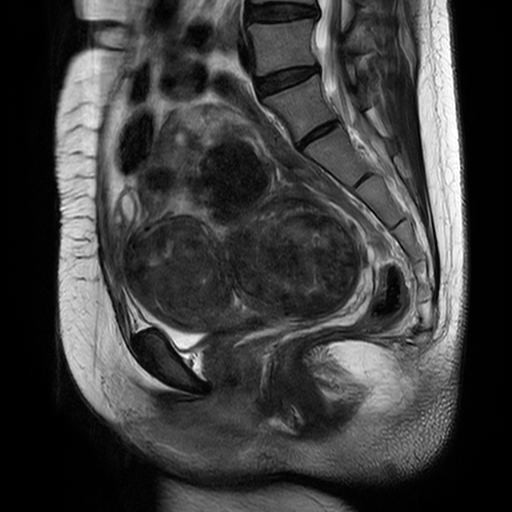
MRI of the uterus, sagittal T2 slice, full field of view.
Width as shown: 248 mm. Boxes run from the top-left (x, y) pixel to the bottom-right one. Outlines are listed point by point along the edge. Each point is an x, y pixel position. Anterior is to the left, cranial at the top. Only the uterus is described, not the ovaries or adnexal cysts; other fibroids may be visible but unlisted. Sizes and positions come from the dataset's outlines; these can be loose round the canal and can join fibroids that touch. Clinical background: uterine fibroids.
The slice passes through the myometrium, at the margin of the endometrial canal. At least four myomas are seen. Myoma 1: 64 x 54 mm. Myoma 2: 57 x 45 mm, intramural/subserosal, in the anterior uterine body, T2 hypointense to the myometrium. Myoma 3: 42 x 40 mm, in the posterior body, T2 hypointense to the myometrium. Myoma 4: 16 x 14 mm, high in the anterior body, near the fundus, T2 hypointense to the myometrium.
[{"name": "whole uterus", "at": "box (120, 103) to (368, 331)"}, {"name": "endometrial canal", "at": "box (175, 133) to (185, 146)"}, {"name": "myoma 1", "at": "box (231, 199) to (355, 317)"}, {"name": "myoma 2", "at": "box (125, 222) to (229, 324)"}, {"name": "myoma 3", "at": "box (186, 139) to (269, 223)"}, {"name": "myoma 4", "at": "box (145, 166) to (174, 193)"}]